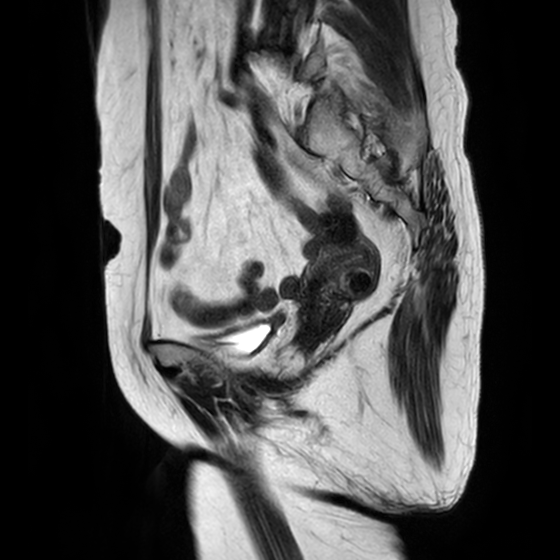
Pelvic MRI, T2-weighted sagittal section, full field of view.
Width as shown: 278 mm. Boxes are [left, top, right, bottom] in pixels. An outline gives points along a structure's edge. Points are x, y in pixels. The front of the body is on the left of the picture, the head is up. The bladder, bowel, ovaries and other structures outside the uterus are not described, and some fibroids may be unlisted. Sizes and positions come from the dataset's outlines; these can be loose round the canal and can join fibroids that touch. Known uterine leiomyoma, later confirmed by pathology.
The plane lies through the endometrial canal. This slice shows at least two fibroids. Fibroid 1 at (345, 227): 2.2 x 1.8 cm, intramural/subserosal, high in the anterior body, near the fundus. Fibroid 2 at (360, 284): 1.2 x 1.2 cm, intramural, in the posterior body. Both are T2 hypointense to the myometrium. Fibroid 1 lies 6 mm from the endometrium.